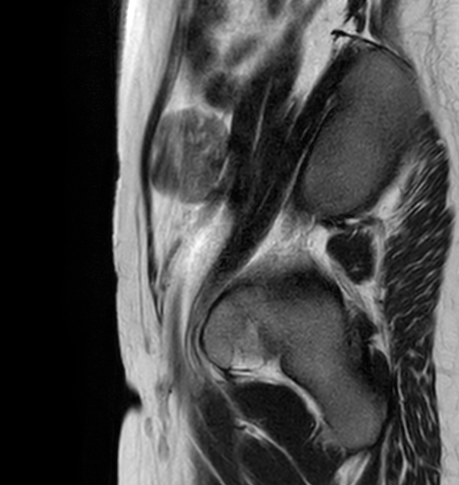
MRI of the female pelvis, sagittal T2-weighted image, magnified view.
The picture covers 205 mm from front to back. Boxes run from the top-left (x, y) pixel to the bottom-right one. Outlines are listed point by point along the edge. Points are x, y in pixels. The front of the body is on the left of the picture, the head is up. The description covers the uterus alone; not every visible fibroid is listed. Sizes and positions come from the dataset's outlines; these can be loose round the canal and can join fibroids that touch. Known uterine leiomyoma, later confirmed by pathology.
The plane lies through a fibroid, away from the endometrium. A fibroid measures 4.4 x 3.7 cm.